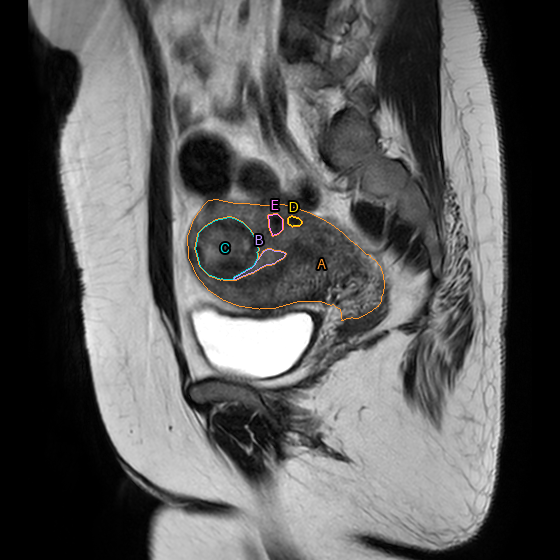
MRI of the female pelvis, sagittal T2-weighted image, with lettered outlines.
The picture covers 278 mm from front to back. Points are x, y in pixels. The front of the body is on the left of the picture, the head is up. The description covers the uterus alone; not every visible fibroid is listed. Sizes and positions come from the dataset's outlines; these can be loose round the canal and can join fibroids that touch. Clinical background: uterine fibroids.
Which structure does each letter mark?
A: myometrium
B: endometrium
C: fibroid 1
D: fibroid 3
E: fibroid 2
This image runs through the body of the uterus and its endometrium. At least three fibroids are seen. Fibroid 1 at (225, 248): 32 x 31 mm, submucosal, in the posterior fundus, T2 isointense to the myometrium. Fibroid 2 at (275, 221): 11 x 9 mm, in the posterior body, T2 hypointense to the myometrium. Fibroid 3 at (293, 221): 7 x 5 mm, intramural, in the posterior body.